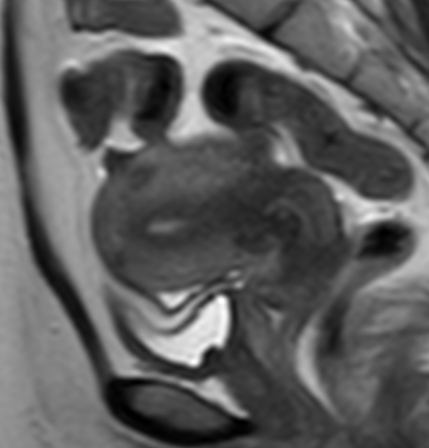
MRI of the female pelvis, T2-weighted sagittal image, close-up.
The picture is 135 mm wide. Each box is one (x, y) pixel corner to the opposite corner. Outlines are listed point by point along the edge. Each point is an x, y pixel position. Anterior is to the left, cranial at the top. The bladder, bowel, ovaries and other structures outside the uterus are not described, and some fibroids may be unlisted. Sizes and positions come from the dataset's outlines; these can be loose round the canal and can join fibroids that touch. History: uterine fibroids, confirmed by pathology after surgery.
This image runs through the body of the uterus and its endometrium. At least three myomas are seen. Myoma 1: 12 x 7 mm, intramural, in the anterior body just above the isthmus, T2 hypointense to the myometrium. Myoma 2: 11 x 6 mm, intramural, at the posterior fundus. Myoma 3: 6 x 4 mm, intramural, in the anterior fundus.
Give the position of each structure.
Uterus with any fibroids: box (91, 127) to (342, 306).
Endocervical canal: outline 277,200 291,200 308,214 313,229 313,243 299,243 301,219 289,205 279,205 270,212 265,212 270,202.
The endometrium lies at box (149, 219) to (191, 232).
Myoma 1 lies at box (235, 233) to (273, 254).
Myoma 2: box (130, 161) to (158, 189).
Myoma 3 lies at box (115, 252) to (124, 268).